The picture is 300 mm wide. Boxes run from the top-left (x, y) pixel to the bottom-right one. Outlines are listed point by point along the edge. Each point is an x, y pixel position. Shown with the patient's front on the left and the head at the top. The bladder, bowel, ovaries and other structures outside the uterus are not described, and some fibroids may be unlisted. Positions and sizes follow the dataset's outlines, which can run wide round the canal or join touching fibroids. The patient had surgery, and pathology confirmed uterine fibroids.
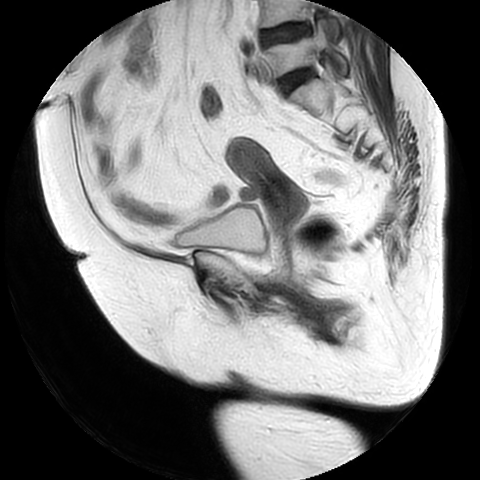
Pelvic MRI, T2-weighted sagittal image, whole slice.
This image runs along the endocervical canal and up the endometrial canal. The uterus is anteverted. In this plane the uterus measures 63 x 29 mm.
The whole uterus is seen at outline 235,137 252,139 264,147 301,197 299,210 283,225 270,217 253,188 227,165 227,149.
The endometrial and endocervical canal lies at box (241, 151) to (285, 203).